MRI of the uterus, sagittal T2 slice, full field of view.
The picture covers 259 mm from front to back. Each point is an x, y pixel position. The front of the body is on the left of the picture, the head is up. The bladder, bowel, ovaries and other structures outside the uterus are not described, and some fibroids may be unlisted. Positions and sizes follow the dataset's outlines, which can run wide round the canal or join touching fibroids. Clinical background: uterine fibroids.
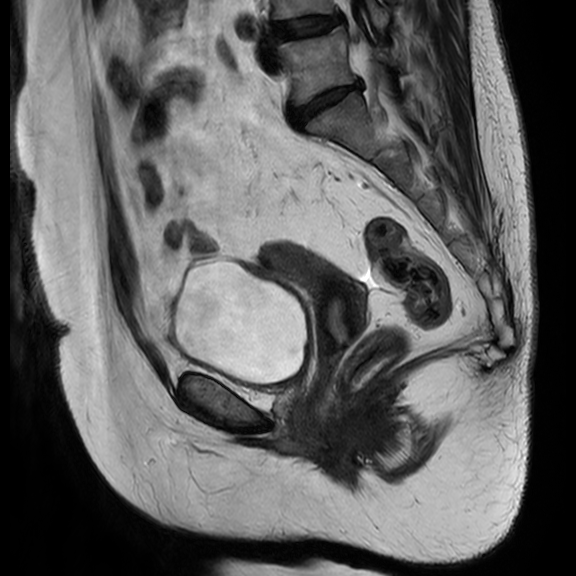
Level: through the cervix and its canal but beside the endometrium. An 8 x 4 mm myoma is seen. This slice cuts it off-center.
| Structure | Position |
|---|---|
| myometrium | (322, 280) |
| endocervical canal | (336, 326) |
| myoma | (267, 263) |